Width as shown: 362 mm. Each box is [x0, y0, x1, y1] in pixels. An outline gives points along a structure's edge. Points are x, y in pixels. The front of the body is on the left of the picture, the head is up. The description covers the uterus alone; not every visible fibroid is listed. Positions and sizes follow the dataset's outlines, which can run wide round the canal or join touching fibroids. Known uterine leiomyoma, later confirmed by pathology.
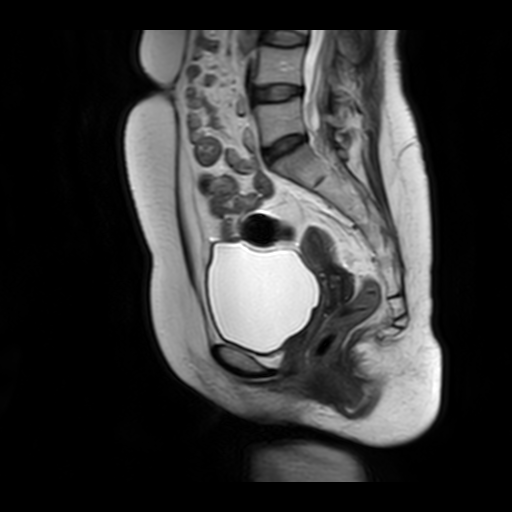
MRI of the uterus, sagittal T2-weighted image, whole slice.
Level: through the endocervical canal and the edge of the endometrial canal. At least four nabothian cysts are seen, the largest 3 mm.
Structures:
- Whole uterus: outline 309,226 318,227 328,233 333,240 336,258 353,275 354,280 354,291 348,301 345,304 341,303 333,312 325,316 324,285 306,256 301,241
- Endocervical canal: outline 332,275 336,277 336,281 339,287 339,298 340,299 340,304 339,305 338,305 337,303 336,287 331,281 331,276
- Endometrium: outline 314,235 316,237 316,238 318,241 318,243 319,244 319,245 319,244 314,239 313,239 313,236
- Nabothian cyst 1: box [337, 276, 339, 279]
- Nabothian cyst 2: box [331, 285, 333, 287]
- Nabothian cyst 3: box [324, 314, 326, 316]
- Nabothian cyst 4: box [345, 296, 347, 298]